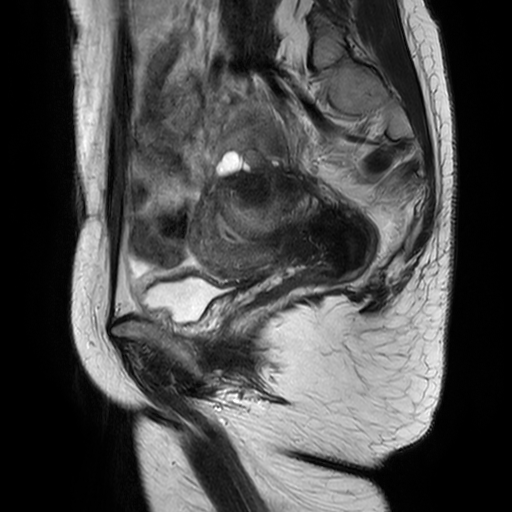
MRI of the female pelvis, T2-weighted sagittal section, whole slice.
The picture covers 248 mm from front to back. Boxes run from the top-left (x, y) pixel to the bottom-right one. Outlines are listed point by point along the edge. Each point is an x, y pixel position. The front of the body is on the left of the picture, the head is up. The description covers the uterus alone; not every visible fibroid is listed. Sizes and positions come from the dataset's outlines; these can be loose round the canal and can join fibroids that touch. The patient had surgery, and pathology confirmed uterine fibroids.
Findings: The slice passes along the endocervical canal and up the endometrial canal. Anteverted uterus. This slice shows at least two leiomyomas. Leiomyoma 1: 17 x 16 mm, intramural, in the posterior body. Leiomyoma 2: 14 x 10 mm, intramural, in the posterior body just above the isthmus. Both are hypointense to the myometrium on T2. The endometrium is about 4 mm thick on this image.
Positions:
- Uterus with any fibroids: box (188, 170) to (376, 279)
- Endometrial canal: outline 217,211 219,211 220,216 225,221 226,224 241,237 250,241 275,241 275,242 257,242 255,244 229,242 220,233 216,218
- Endocervical canal: box (344, 232) to (356, 262)
- Leiomyoma 1: box (237, 173) to (270, 205)
- Leiomyoma 2: box (278, 177) to (299, 200)
Impression: Multiple uterine leiomyomas, the largest 17 x 16 mm in this plane.